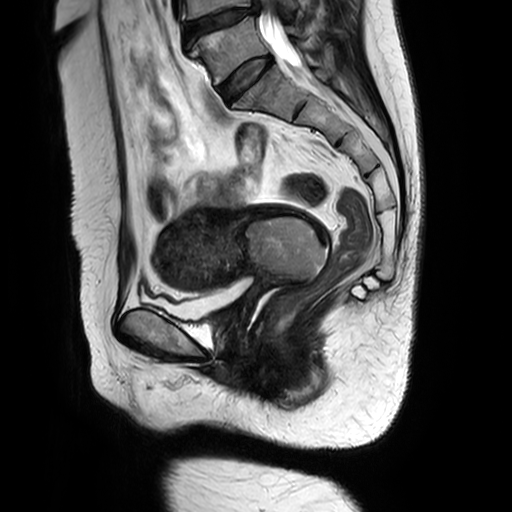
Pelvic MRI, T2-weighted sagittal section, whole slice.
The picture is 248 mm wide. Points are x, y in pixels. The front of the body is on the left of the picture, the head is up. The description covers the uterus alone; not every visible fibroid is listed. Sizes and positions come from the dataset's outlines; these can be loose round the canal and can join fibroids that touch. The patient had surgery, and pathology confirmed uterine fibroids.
Findings: The slice passes through the lateral part of the uterus. A 41 x 29 mm myoma is seen. It has intermediate T2 signal.
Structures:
- Myometrium: (204, 248)
- Myoma: (287, 246)
Impression: Uterine myoma, 41 x 29 mm in this plane.